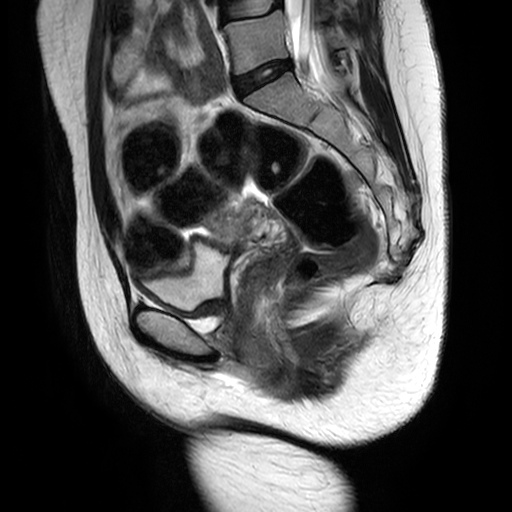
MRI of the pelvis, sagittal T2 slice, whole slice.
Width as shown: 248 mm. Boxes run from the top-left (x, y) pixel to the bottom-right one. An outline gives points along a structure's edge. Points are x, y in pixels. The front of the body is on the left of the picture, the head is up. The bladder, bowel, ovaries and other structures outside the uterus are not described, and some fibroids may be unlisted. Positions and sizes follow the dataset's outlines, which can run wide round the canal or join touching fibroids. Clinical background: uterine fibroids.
The slice passes through the lateral part of the uterus.
Uterus with any fibroids: outline 252,195 283,223 298,241 299,248 262,258 236,258 240,248 204,225 204,218 212,212 239,205.